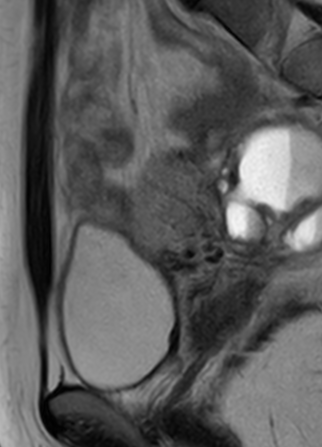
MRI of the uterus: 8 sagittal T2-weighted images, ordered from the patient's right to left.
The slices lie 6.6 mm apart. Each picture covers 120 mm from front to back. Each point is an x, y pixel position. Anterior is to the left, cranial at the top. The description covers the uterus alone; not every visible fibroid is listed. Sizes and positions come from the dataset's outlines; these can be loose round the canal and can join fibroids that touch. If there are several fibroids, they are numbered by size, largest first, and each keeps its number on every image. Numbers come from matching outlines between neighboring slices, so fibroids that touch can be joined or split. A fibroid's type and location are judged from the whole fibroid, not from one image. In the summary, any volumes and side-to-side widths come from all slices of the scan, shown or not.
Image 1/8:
The slice passes through the right lateral part of the uterus, away from the endometrium.
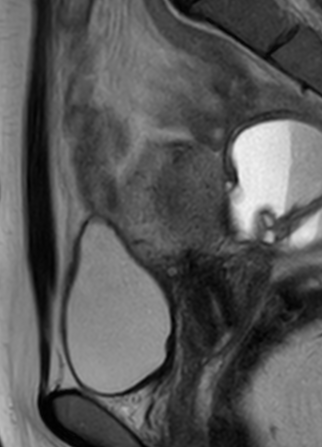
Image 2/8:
Level: through the endocervical canal, with the endometrium out of plane.
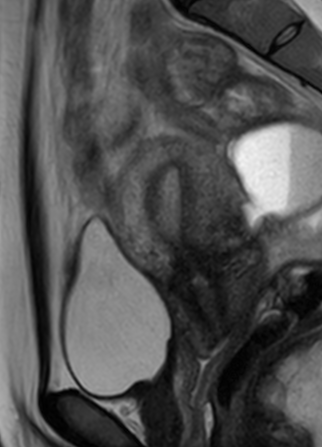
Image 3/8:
This image runs through the endometrial and endocervical canals.
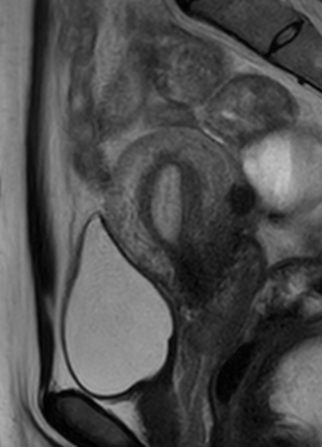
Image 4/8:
Level: through the endometrial canal. One fibroid is recorded on this image. Fibroid 2 at (240, 196): 13 x 10 mm, intramural/subserosal, in the posterior uterine body, T2 hypointense to the myometrium.
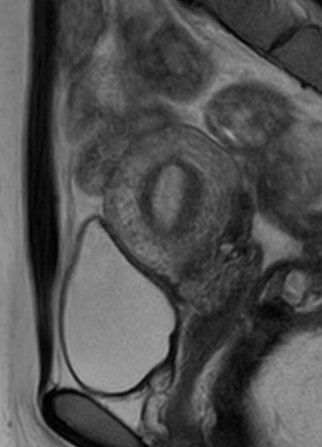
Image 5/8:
The plane lies through the endometrial canal. This slice shows at least two fibroids. Fibroid 1 at (234, 228): 11 x 7 mm, subserosal, off the posterior isthmus, T2 hypointense to the myometrium. Fibroid 2 at (246, 202): 6 x 5 mm, in the posterior body.
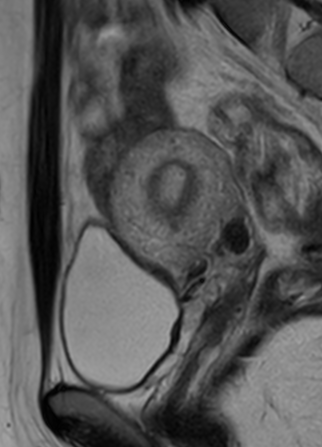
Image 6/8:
The slice passes through the endometrial canal. One fibroid is recorded on this image. Fibroid 1 at (234, 238): 14 x 11 mm, subserosal, off the posterior isthmus, T2 hypointense to the myometrium.
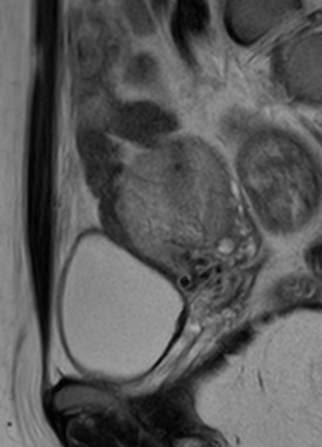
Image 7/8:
The plane lies through the left lateral part of the uterus, away from the endometrium.
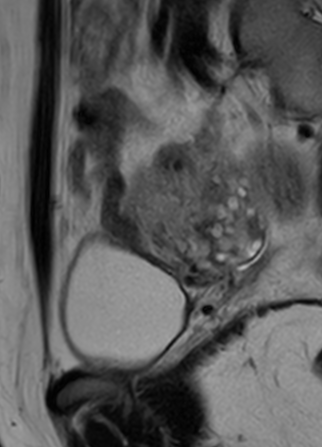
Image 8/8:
This image runs through the left lateral part of the uterus, away from the endometrium.
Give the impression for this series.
- Uterine size with any fibroids: about 84 x 50 x 53 mm, 100 mL.
- At least two fibroids are recorded.
- Fibroid 1, the largest (image 6): 14 x 11 mm, subserosal, off the posterior isthmus, T2 hypointense to the myometrium.
- Fibroid 2 (image 4): 13 x 10 mm, intramural/subserosal, in the posterior body, T2 hypointense to the myometrium.